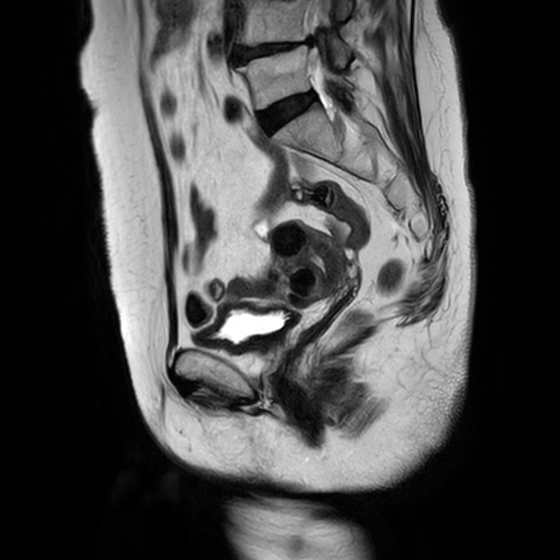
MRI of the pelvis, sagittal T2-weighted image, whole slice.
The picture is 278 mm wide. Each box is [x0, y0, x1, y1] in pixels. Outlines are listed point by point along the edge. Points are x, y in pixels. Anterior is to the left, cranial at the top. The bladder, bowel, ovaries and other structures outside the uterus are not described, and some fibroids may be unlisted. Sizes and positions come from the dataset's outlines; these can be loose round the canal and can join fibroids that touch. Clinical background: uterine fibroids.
Level: through the endometrial canal. Four fibroids are recorded on this image. Fibroid 1: 20 x 19 mm, intramural/subserosal, T2 hypointense to the myometrium. Fibroid 2: 15 x 14 mm, intramural, T2 hypointense to the myometrium. Fibroid 3: 16 x 7 mm, intramural/subserosal, T2 hypointense to the myometrium. Fibroid 4: 7 x 6 mm. Fibroid 1 lies mostly within the myometrium and has a subserosal part.
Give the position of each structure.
The uterus occupies box [267, 219, 346, 307].
The endometrium is seen at outline 310,246 323,261 323,268 326,274 325,277 321,267 308,257.
Fibroid 1 is seen at box [269, 220, 305, 256].
Fibroid 2: box [289, 269, 315, 295].
Fibroid 3: box [288, 294, 318, 307].
Fibroid 4 lies at box [268, 270, 279, 281].